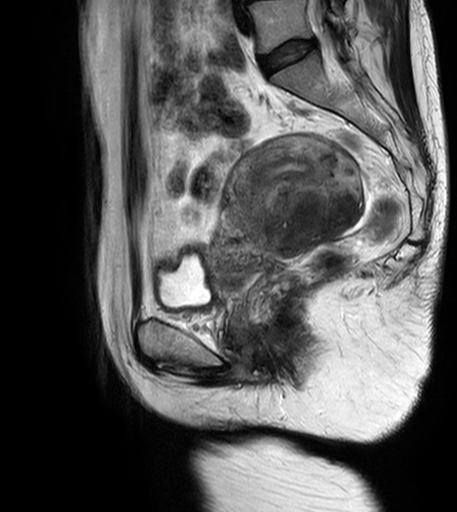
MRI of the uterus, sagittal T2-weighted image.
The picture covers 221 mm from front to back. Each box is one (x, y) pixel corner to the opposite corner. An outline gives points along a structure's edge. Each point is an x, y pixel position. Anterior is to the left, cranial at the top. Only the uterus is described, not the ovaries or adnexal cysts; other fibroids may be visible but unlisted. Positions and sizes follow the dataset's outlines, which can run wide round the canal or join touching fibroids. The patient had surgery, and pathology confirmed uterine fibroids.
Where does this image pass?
This image runs through the endometrial canal.
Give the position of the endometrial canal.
Box (265, 162) to (308, 178).
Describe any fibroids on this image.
This slice shows at least three fibroids. Fibroid 1 at (312, 218): 45 x 29 mm, intramural/subserosal, in the posterior body, T2 hypointense to the myometrium. Fibroid 2 at (329, 160): 9 x 8 mm, intramural, in the fundus, T2 hypointense to the myometrium. Fibroid 3 at (349, 171): 4 x 3 mm, intramural, in the fundus. Fibroid 1 bulges the serosal contour.